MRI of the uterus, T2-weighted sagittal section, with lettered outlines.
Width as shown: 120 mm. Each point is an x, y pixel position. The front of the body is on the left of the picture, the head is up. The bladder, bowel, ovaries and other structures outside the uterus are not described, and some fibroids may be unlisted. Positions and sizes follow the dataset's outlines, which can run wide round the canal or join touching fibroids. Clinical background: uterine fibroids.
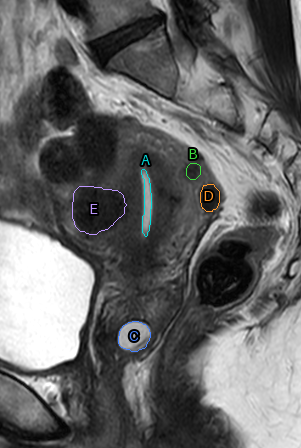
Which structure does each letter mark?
A: endometrial canal
B: fibroid 4
C: nabothian cyst
D: fibroid 3
E: fibroid 2
Level: through the endometrial canal. This slice shows at least four fibroids. Fibroid 1 at (95, 145): 3.7 x 2.3 cm, intramural/subserosal, at the anterior fundus, T2 hypointense to the myometrium. Fibroid 2 at (94, 209): 2.3 x 2.1 cm, intramural, in the anterior body, T2 hypointense to the myometrium. Fibroid 3 at (209, 197): 1.1 x 0.9 cm, intramural/subserosal, in the posterior uterine body, T2 hypointense to the myometrium. Fibroid 4 at (194, 170): 7 x 6 mm, intramural, at the posterior fundus. Endometrial thickness is about 4 mm here. There is a nabothian cyst of 1.4 cm.